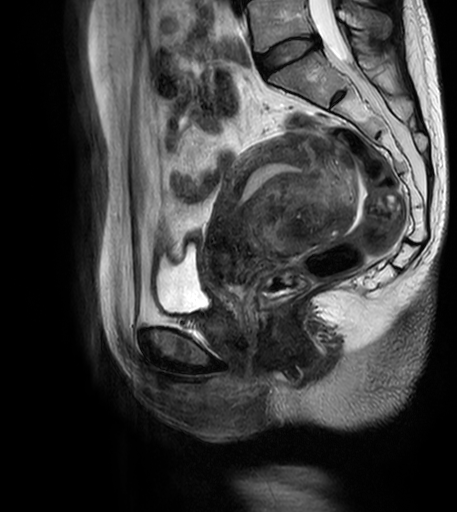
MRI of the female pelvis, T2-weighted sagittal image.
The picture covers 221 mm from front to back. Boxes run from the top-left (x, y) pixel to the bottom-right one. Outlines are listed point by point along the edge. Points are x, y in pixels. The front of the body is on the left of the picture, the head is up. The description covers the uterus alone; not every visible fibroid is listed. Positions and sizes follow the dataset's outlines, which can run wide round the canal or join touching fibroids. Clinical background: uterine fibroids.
This image runs through the endometrial and endocervical canals. The uterus lies retroverted. The uterus is 9.3 x 6.3 cm on this image, fibroids included. At least three fibroids are seen. Fibroid 1: 3.9 x 1.9 cm, intramural, in the posterior body, T2 hypointense to the myometrium. Fibroid 2: 1.4 x 1.3 cm, intramural, in the anterior fundus, T2 hypointense to the myometrium. Fibroid 3: 1.0 x 0.6 cm, intramural/subserosal, in the fundus. The endometrium is about 7 mm thick on this image.
[{"name": "uterus with any fibroids", "at": "outline 292,130 323,133 346,146 358,173 354,223 336,240 320,242 298,256 265,262 246,286 226,280 217,285 205,273 203,253 213,203 228,170 251,146"}, {"name": "endometrium", "at": "outline 266,163 286,163 302,169 303,171 281,171 273,174 239,205 235,211 235,205 242,195 248,177 254,170 260,168"}, {"name": "endocervical canal", "at": "box (219, 252) to (228, 281)"}, {"name": "fibroid 1", "at": "outline 317,202 326,205 332,210 339,205 352,207 353,216 351,222 306,244 287,245 282,243 279,240 278,231 289,212 306,203"}, {"name": "fibroid 2", "at": "outline 314,136 332,140 335,144 335,152 326,156 322,161 318,161 316,158 317,154 310,147 312,137"}, {"name": "fibroid 3", "at": "box (340, 151) to (354, 168)"}]